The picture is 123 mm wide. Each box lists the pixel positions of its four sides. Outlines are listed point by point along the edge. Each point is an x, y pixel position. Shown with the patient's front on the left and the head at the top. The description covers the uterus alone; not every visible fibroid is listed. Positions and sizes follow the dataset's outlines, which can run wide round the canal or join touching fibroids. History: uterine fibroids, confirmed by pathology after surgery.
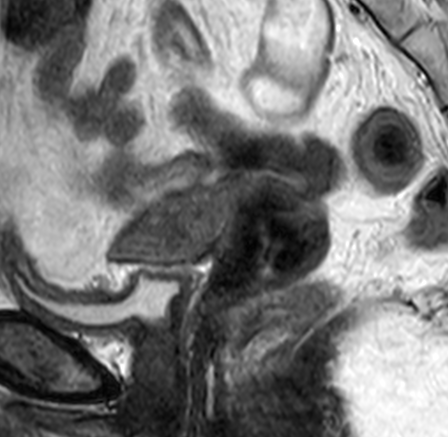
Pelvic MRI, T2-weighted sagittal section, magnified view.
The plane lies through the endocervical canal, with the endometrium out of plane.
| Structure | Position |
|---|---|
| uterus | box left=106, top=173, right=324, bottom=283 |
| endocervical canal | outline (263, 226) (267, 235) (267, 244) (262, 260) (265, 263) (271, 263) (272, 262) (272, 251) (278, 242) (281, 246) (272, 262) (272, 272) (271, 274) (263, 274) (262, 272) (265, 269) (265, 265) (260, 262) (265, 248) (262, 239) |